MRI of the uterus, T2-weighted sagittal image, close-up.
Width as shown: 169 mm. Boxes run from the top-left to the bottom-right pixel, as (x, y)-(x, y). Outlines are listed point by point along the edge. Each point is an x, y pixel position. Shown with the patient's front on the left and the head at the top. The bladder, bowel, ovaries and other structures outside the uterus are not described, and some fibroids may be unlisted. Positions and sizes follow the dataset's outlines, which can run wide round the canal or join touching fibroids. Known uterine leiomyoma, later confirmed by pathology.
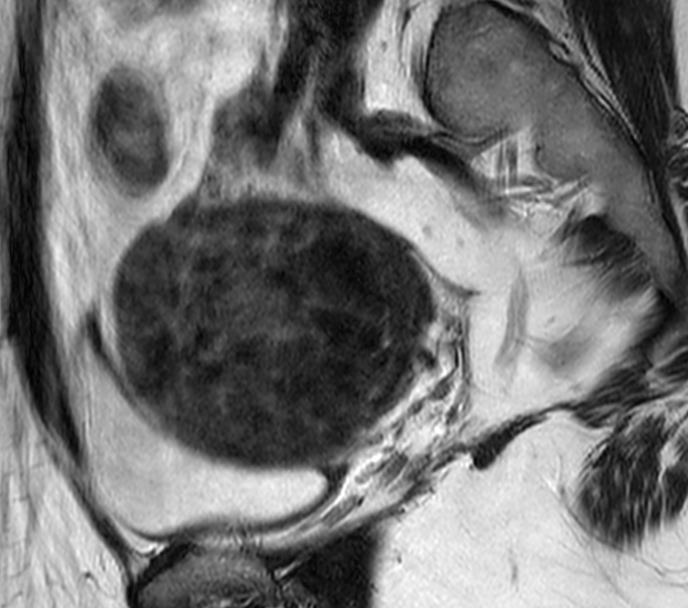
This image runs through a fibroid, away from the endometrium. A fibroid measures 80 x 66 mm.
The fibroid is seen at outline (301, 202) (365, 214) (418, 266) (438, 311) (427, 358) (384, 419) (314, 459) (220, 458) (164, 429) (133, 385) (119, 345) (120, 262) (146, 226) (171, 214).